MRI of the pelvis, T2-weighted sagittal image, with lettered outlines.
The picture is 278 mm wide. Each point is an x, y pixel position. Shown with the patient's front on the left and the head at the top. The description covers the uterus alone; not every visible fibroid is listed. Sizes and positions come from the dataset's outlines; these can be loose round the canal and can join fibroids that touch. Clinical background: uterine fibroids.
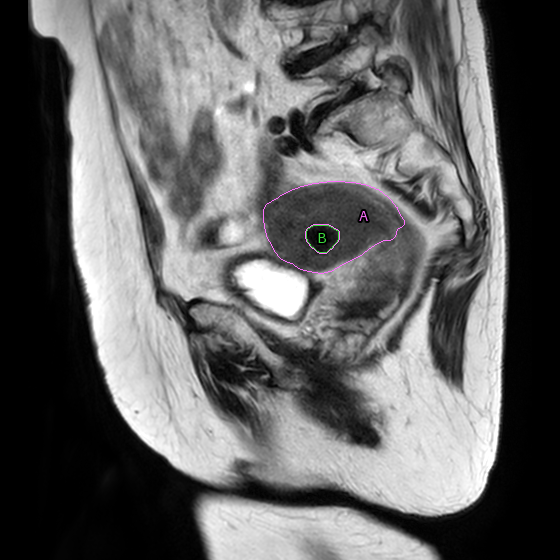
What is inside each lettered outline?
A: myometrium
B: fibroid
Level: through the lateral part of the uterus. A fibroid at (322, 238) measures 1.7 x 1.5 cm. It is hypointense to the myometrium on T2.